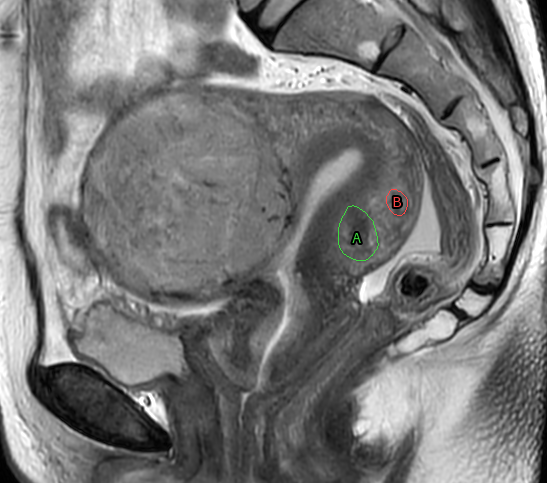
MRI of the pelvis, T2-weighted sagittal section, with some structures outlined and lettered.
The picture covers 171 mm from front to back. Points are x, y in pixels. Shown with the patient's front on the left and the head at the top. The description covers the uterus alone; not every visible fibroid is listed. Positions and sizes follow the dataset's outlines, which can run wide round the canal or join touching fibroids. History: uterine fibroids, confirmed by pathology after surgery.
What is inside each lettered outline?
A: fibroid 2
B: fibroid 3
Level: through the endometrial and endocervical canals. This slice shows at least three fibroids. Fibroid 1 at (185, 194): 6.5 x 6.3 cm, in the anterior body. Fibroid 2 at (357, 238): 1.8 x 1.3 cm, intramural, in the posterior body, T2 isointense to the myometrium. Fibroid 3 at (397, 202): 9 x 7 mm, intramural, in the posterior body just below the fundus.